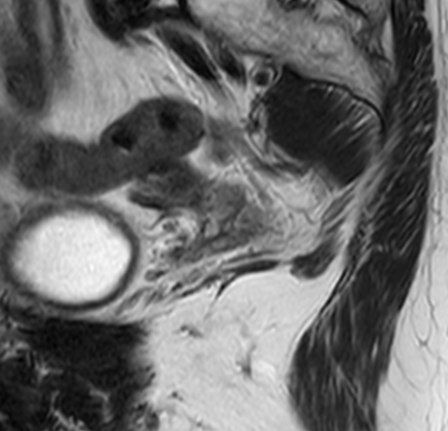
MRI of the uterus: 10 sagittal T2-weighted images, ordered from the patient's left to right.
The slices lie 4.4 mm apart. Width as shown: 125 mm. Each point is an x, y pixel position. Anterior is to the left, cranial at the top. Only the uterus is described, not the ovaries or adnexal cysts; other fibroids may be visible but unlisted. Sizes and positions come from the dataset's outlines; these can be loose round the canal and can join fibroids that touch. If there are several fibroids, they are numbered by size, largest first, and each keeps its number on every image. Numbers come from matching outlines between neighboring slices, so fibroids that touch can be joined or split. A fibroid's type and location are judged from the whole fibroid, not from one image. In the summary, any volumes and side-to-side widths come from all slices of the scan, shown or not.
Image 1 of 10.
The slice passes through the left lateral part of the uterus. Points: myometrium (169, 185).
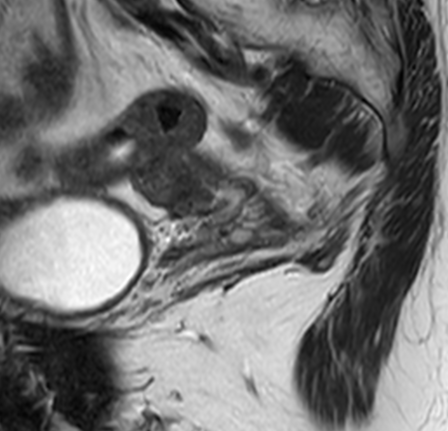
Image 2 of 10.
This image runs through the left lateral part of the uterus. Points: myometrium (185, 183).
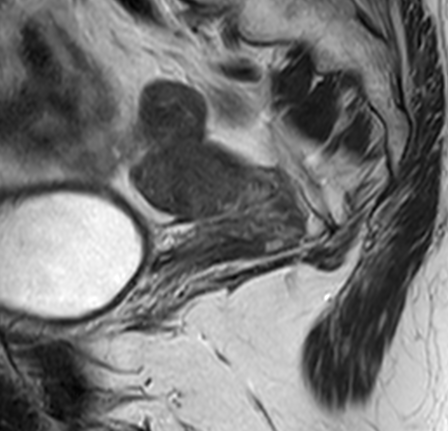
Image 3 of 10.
The plane lies through the left lateral part of the uterus. One leiomyoma is recorded on this image. Leiomyoma 2: 5 x 5 mm, intramural/subserosal. Points: myometrium (192, 179), leiomyoma 2 (136, 171).
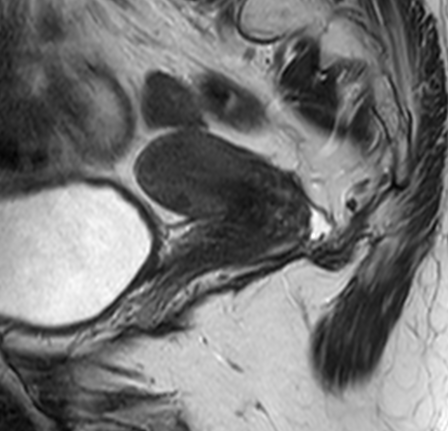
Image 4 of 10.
The plane lies through the myometrium, at the margin of the endometrial canal. One leiomyoma is recorded on this image. Leiomyoma 1: 5 x 4 mm, intramural. Points: cervical stroma (263, 207), endometrial canal (185, 173), leiomyoma 1 (181, 202).
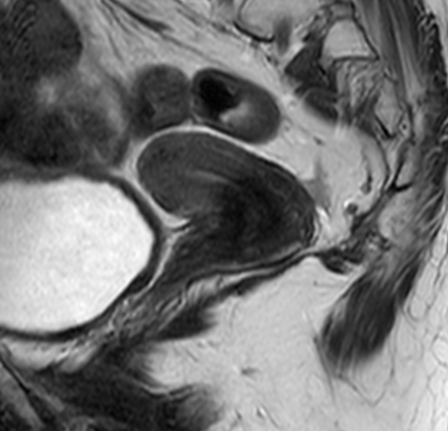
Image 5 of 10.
This image runs through the endometrial and endocervical canals. The uterus is 5.3 x 3.8 cm on this image. A 7 mm nabothian cyst is seen. Points: myometrium (164, 166), endocervical canal (256, 214), nabothian cyst (249, 254).
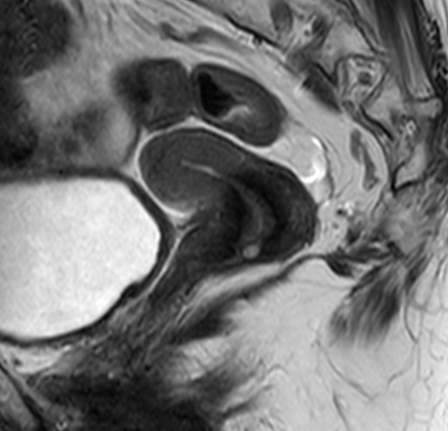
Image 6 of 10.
The slice passes along the endocervical canal and up the endometrial canal. There is a nabothian cyst of 5 mm. Points: myometrium (179, 186), endocervical canal (259, 219), nabothian cyst (249, 251).
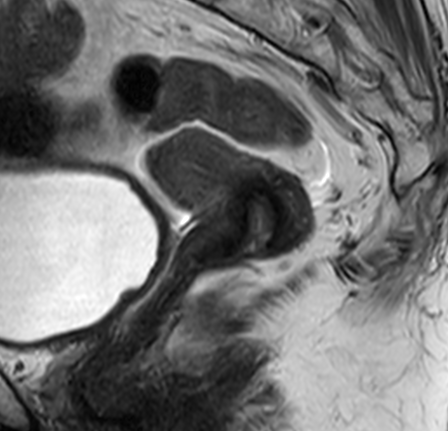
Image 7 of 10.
The plane lies through the endocervical canal and the edge of the endometrial canal. At least one leiomyoma is seen. Leiomyoma 3: 3 x 2 mm. At least two nabothian cysts are seen, the largest 5 mm. Points: myometrium (233, 178), endocervical canal (261, 219), endometrial canal (190, 164), leiomyoma 3 (183, 202), nabothian cyst (251, 247), nabothian cyst (265, 237).
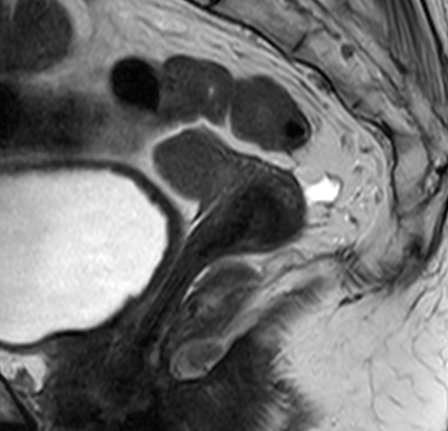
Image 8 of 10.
The slice passes through the cervix and its canal but beside the endometrium. Points: myometrium (197, 164), endocervical canal (254, 239).
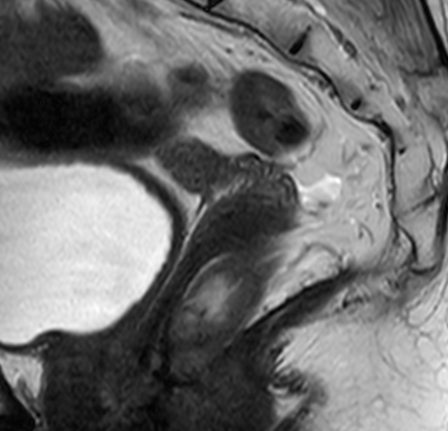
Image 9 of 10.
Level: through the right lateral part of the uterus. Points: myometrium (195, 167).
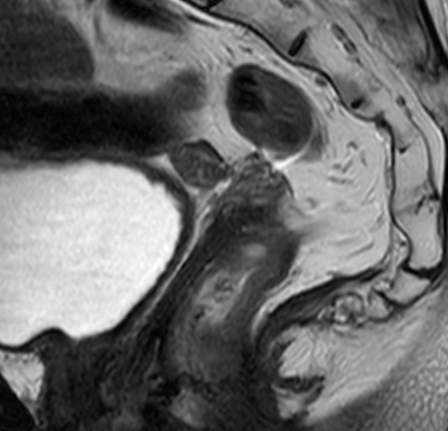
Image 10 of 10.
The slice passes through the right lateral part of the uterus, away from the endometrium. Points: myometrium (199, 164).
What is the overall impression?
With any fibroids the uterus measures about 5.3 x 3.8 x 4.4 cm (two sagittal diameters x width) and 30 mL. There are at least three leiomyomas. Leiomyoma 1, the largest (image 4): 5 x 4 mm, intramural. Leiomyoma 2 (image 3): 5 x 5 mm, intramural/subserosal. Leiomyoma 3 (image 7): 3 x 2 mm. Nabothian cysts measure up to 7 mm.